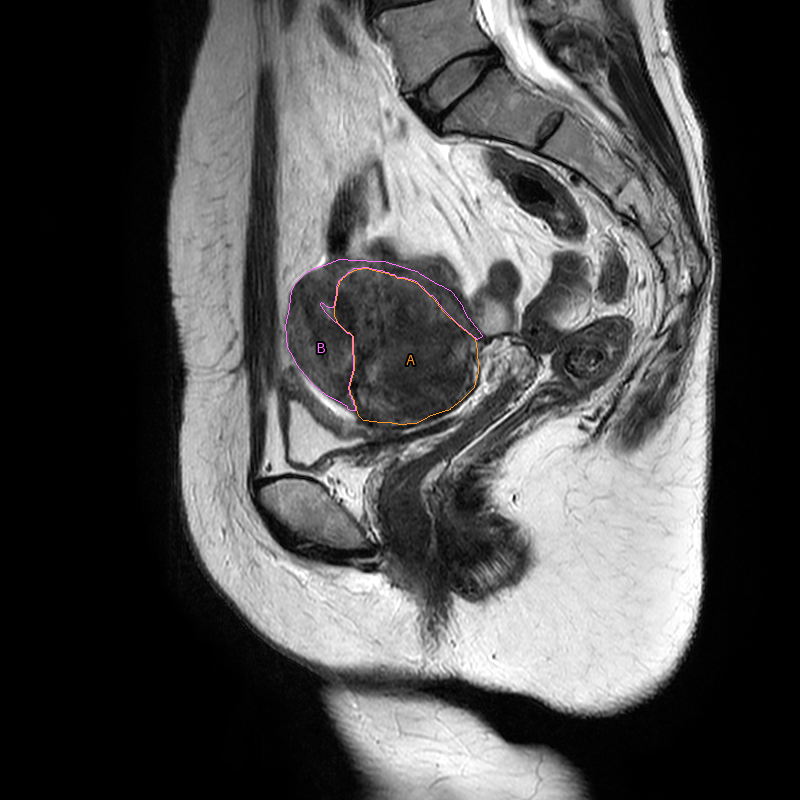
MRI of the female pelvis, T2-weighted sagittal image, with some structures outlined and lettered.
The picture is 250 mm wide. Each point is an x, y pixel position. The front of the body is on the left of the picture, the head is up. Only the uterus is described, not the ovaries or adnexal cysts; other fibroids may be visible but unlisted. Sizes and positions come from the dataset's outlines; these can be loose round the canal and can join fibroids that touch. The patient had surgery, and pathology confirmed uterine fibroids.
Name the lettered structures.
A: fibroid
B: myometrium
Level: through the edge of the endometrial canal. A 5.4 x 4.4 cm intramural/subserosal fibroid is seen. It bulges the serosal contour.